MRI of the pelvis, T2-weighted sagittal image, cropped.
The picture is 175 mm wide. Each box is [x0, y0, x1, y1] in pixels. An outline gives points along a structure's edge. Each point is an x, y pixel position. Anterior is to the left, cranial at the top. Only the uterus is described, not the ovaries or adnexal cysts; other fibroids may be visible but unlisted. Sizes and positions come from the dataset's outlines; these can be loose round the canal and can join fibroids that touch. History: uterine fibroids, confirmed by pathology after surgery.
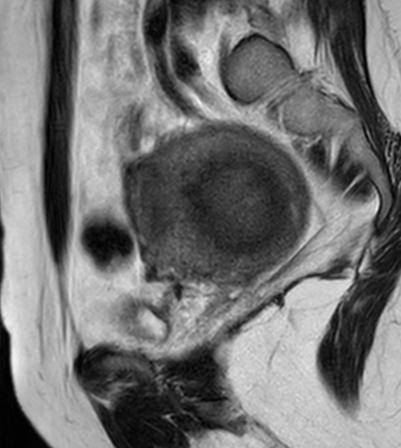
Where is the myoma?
Box [196, 157, 282, 248].
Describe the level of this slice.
The plane lies through the lateral part of the uterus, away from the endometrium.
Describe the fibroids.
There is a 43 x 38 mm intramural myoma. It is larger on neighboring slices. It is hypointense to the myometrium on T2.